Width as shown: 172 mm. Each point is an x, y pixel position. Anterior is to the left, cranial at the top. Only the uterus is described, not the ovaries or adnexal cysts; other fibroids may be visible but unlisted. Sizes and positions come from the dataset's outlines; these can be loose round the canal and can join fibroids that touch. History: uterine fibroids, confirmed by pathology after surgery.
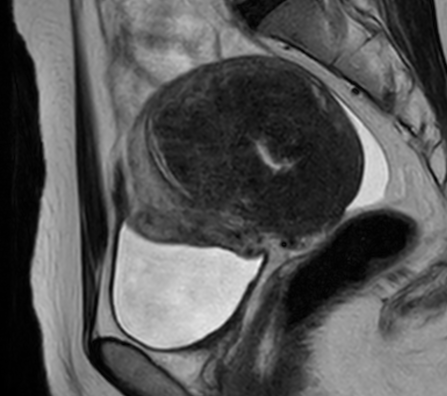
Pelvic MRI, T2-weighted sagittal image, magnified view.
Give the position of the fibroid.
(266, 148).
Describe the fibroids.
A fibroid measures 85 x 59 mm. It is hypointense to the myometrium on T2.
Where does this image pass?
This image runs through the lateral part of the uterus, away from the endometrium.